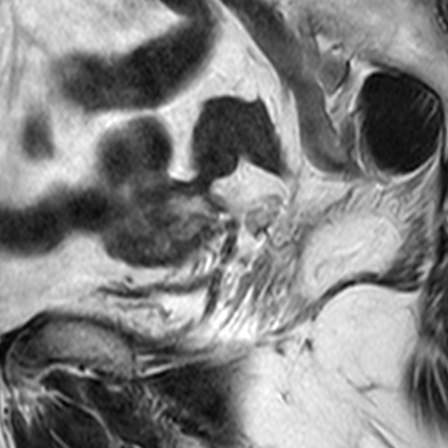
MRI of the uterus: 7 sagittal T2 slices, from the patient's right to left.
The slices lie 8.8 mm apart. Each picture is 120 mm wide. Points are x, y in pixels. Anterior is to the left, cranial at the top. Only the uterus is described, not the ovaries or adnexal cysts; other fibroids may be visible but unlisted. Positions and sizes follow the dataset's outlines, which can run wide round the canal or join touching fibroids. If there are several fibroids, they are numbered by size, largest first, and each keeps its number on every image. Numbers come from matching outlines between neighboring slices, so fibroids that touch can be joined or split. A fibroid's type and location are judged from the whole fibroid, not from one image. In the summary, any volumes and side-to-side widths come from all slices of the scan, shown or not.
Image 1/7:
Level: through the right lateral part of the uterus, away from the endometrium. Points: myometrium (159, 224).
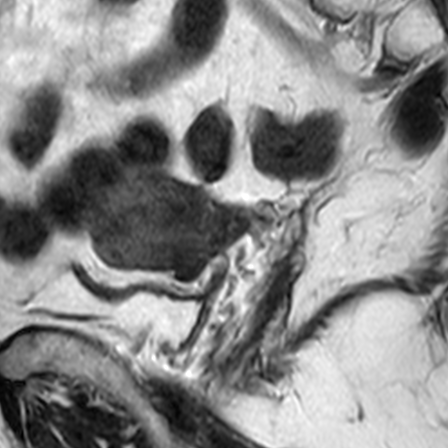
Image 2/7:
This image runs through the right lateral part of the uterus, away from the endometrium. One myoma is recorded on this image. Myoma 1: 4 x 4 mm, intramural, in the right lateral body just above the isthmus. Points: myometrium (134, 228), myoma 1 (177, 208).
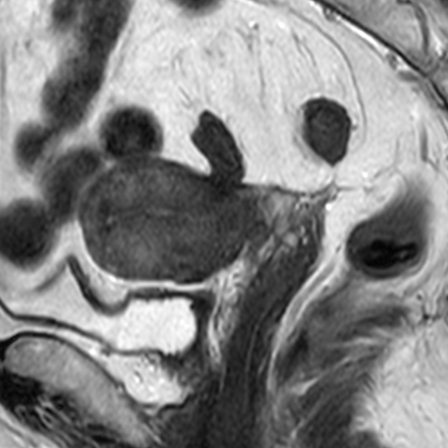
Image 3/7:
The slice passes through the endometrial canal. At least one myoma is seen. Myoma 2: 3 x 3 mm. Points: myometrium (143, 248), endometrium (150, 210), myoma 2 (103, 210).
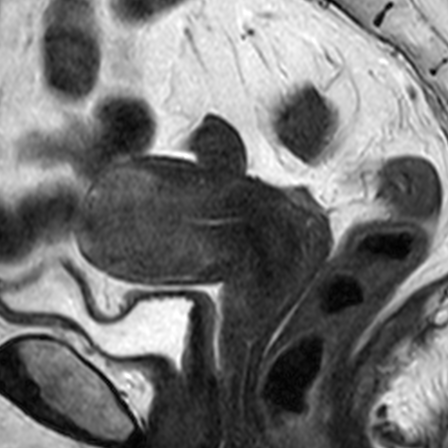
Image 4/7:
This image runs through the endometrial canal. Points: cervical stroma (277, 244), endometrium (232, 221).
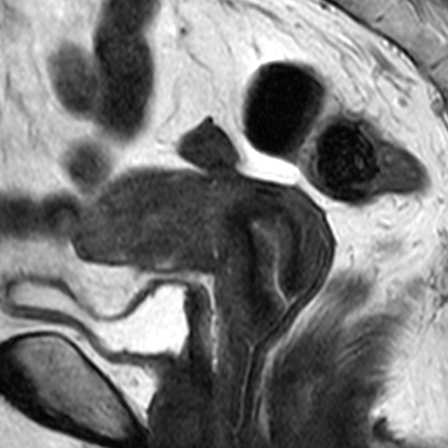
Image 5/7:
Level: through the endocervical canal, with the endometrium out of plane. Points: myometrium (161, 221), endocervical canal (273, 239).
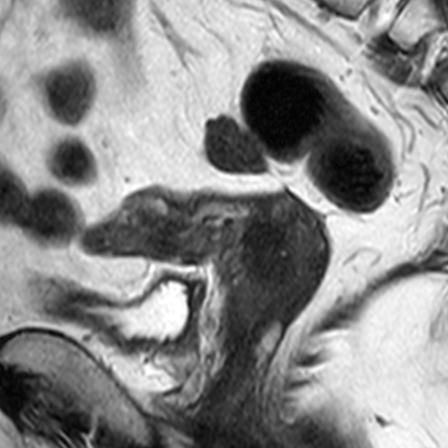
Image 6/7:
The slice passes through the myometrium beside the endometrial canal. Points: cervical stroma (271, 250).
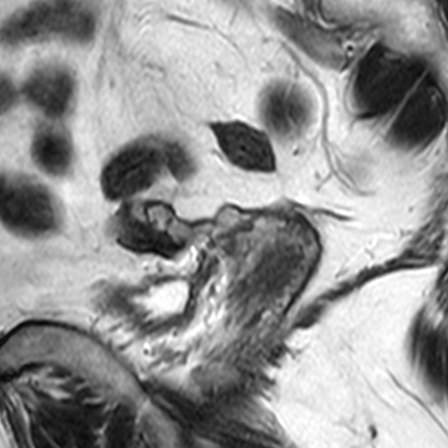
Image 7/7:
Level: through the left lateral part of the uterus, away from the endometrium. Points: cervical stroma (264, 248).
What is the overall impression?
The uterus is anteverted. There are at least three myomas. Myoma 1, the largest (image 2): 4 x 4 mm, intramural, in the right lateral body just above the isthmus. Myoma 2 (image 3): 3 x 3 mm. The diagnosis of leiomyoma was confirmed by pathology.